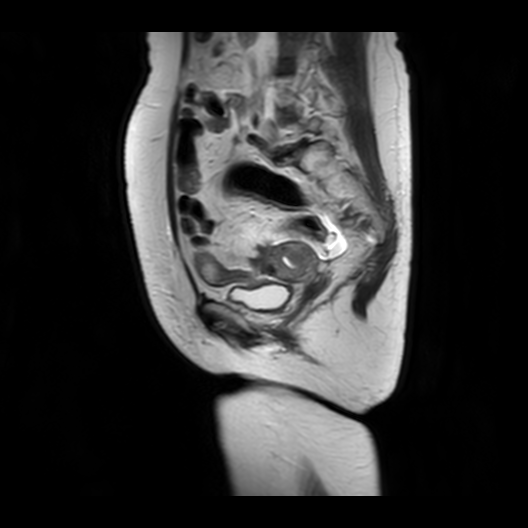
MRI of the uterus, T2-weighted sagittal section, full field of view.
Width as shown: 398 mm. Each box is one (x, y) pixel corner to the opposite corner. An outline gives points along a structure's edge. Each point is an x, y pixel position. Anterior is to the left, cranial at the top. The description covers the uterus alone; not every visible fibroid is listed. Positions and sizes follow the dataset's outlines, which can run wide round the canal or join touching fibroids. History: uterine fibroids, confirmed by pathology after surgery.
Findings: This image runs through the uterine canal. Two leiomyomas are recorded on this image. Leiomyoma 1: 8 x 6 mm. Leiomyoma 2: 3 x 2 mm.
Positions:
- Whole uterus: outline 288,240 309,244 315,251 318,257 317,273 311,281 284,280 260,272 267,250
- Uterine canal: outline 283,256 286,257 288,261 294,265 295,267 294,268 291,268 289,266 286,265 282,261 282,257
- Leiomyoma 1: box (268, 265) to (275, 273)
- Leiomyoma 2: box (282, 247) to (285, 249)
Impression: Uterine leiomyomas; the largest on this image measures 8 x 6 mm.